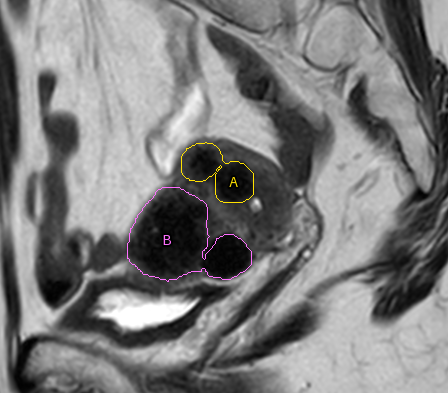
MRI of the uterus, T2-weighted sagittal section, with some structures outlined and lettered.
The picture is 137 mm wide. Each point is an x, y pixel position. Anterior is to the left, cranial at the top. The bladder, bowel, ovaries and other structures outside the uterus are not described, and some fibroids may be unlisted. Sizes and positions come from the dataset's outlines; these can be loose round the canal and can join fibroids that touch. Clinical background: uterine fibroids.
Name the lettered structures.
A: fibroid 2
B: fibroid 1
Level: through the edge of the endometrial canal. At least two fibroids are seen. Fibroid 1 at (170, 235): 39 x 29 mm. Fibroid 2 at (233, 181): 25 x 14 mm. Both are T2 hypointense to the myometrium.